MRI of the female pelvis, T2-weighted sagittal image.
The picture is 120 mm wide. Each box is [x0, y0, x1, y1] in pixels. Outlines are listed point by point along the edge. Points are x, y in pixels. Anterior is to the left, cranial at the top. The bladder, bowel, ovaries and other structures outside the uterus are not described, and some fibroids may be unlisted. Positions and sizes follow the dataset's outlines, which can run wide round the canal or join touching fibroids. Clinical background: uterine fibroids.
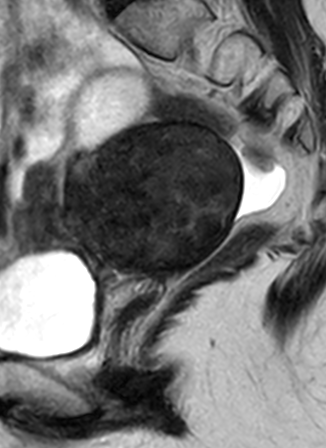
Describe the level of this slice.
Level: through the lateral part of the uterus.
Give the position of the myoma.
Box [91, 121, 243, 274].
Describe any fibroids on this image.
There is a 6.0 x 5.7 cm myoma. It is about isointense to the myometrium on T2.